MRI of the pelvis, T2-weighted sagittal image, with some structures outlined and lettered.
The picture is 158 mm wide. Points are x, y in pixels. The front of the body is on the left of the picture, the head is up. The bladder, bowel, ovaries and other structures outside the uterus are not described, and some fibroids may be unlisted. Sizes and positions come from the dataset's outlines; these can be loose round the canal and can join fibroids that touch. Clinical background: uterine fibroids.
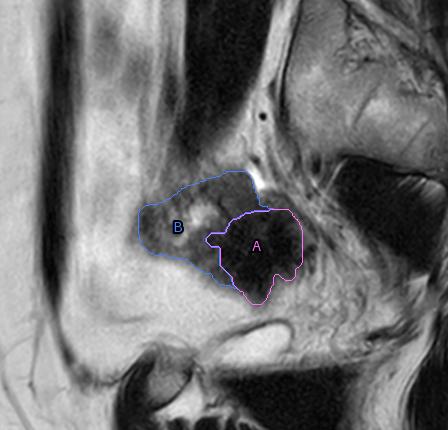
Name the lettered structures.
A: fibroid
B: myometrium
The slice passes through the lateral part of the uterus. A 36 x 35 mm fibroid is seen. It is larger on neighboring slices. On T2 it is hypointense relative to the myometrium.